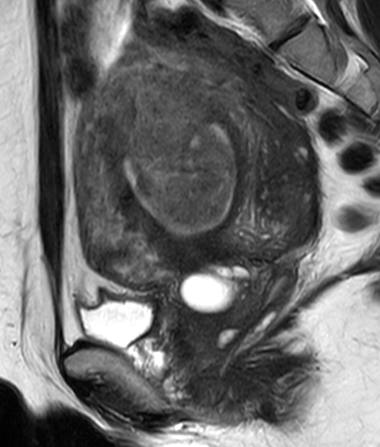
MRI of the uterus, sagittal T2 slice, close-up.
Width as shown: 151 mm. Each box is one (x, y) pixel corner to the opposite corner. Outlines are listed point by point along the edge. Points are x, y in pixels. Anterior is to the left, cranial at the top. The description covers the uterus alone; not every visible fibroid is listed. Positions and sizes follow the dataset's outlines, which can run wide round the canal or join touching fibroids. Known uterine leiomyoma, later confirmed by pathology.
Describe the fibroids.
Three myomas are recorded on this image. Myoma 1 at (183, 167): 6.0 x 4.0 cm, submucosal. Myoma 2 at (283, 187): 3.9 x 2.5 cm, intramural, T2 hypointense to the myometrium. Myoma 3 at (114, 259): 1.9 x 1.1 cm, intramural. This slice cuts myoma 1 off-center.
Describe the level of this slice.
Level: through the body of the uterus and its endometrium.
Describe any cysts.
There are nabothian cysts, up to 2.4 cm.
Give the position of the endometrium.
Outline 213,125 217,125 227,136 238,163 232,205 219,226 203,233 171,231 154,219 133,193 122,159 125,155 127,158 139,192 163,221 171,227 185,230 206,227 227,210 233,189 231,149 225,137.